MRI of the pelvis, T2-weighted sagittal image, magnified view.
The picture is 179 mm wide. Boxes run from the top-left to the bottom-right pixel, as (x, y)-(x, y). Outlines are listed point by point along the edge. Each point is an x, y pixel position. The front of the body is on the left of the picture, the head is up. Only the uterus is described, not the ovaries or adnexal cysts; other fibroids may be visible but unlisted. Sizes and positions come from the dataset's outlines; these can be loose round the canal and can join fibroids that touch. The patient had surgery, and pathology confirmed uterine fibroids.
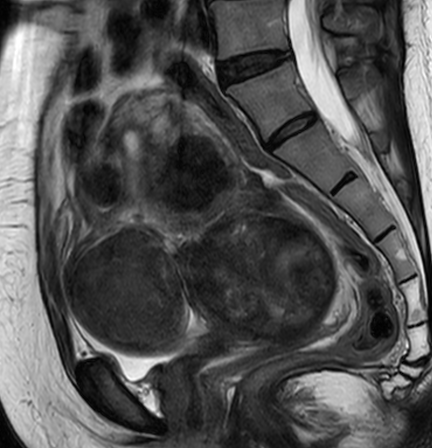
This image runs through the endometrial canal. At least four fibroids are seen. Fibroid 1: 63 x 51 mm, intramural/subserosal. Fibroid 2: 52 x 45 mm, intramural, in the anterior body, reaching the serosa, T2 hypointense to the myometrium. Fibroid 3: 34 x 27 mm, in the posterior body, T2 hypointense to the myometrium. Fibroid 4: 19 x 17 mm, high in the anterior body, near the fundus, T2 hypointense to the myometrium. Fibroid 1 lies mostly within the myometrium and has a subserosal part.
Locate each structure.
The uterus occupies outline (138, 90) (172, 90) (205, 111) (247, 166) (333, 245) (341, 271) (330, 312) (316, 333) (293, 345) (267, 348) (212, 334) (178, 356) (152, 360) (126, 356) (97, 342) (74, 318) (62, 285) (64, 263) (92, 223) (76, 192) (80, 168) (115, 102).
The endometrial canal occupies outline (130, 127) (141, 137) (138, 167) (140, 196) (136, 202) (125, 186) (125, 164) (119, 145) (120, 134).
Fibroid 1: outline (238, 213) (283, 215) (327, 250) (333, 290) (310, 331) (282, 337) (244, 331) (196, 296) (187, 265) (192, 241).
Fibroid 2 is seen at outline (120, 229) (148, 234) (170, 259) (178, 278) (184, 321) (180, 331) (164, 345) (147, 346) (106, 337) (73, 306) (73, 277) (83, 256) (97, 241).
Fibroid 3 lies at outline (181, 136) (208, 137) (227, 174) (222, 188) (200, 210) (170, 207) (158, 196) (152, 182).
Fibroid 4 occupies outline (98, 163) (110, 164) (118, 175) (117, 195) (111, 203) (101, 207) (87, 196) (81, 179) (85, 166).